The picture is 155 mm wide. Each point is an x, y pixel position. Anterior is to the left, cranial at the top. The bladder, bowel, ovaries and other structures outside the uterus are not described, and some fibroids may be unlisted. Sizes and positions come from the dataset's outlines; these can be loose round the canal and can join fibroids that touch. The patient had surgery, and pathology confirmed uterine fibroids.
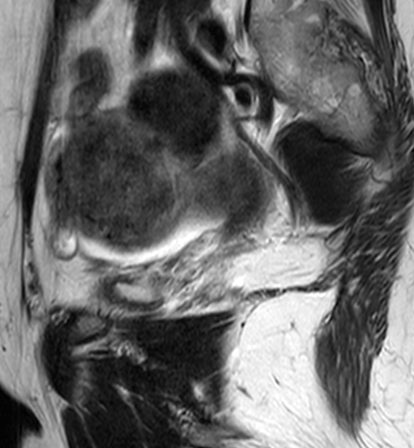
Pelvic MRI, sagittal T2 slice, cropped.
The slice passes through the lateral part of the uterus. Three fibroids are recorded on this image. Fibroid 1: 47 x 41 mm, intramural, reaching the serosa, T2 hypointense to the myometrium. Fibroid 2: 39 x 32 mm, T2 hypointense to the myometrium. Fibroid 3: 35 x 25 mm, T2 isointense to the myometrium.
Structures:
- Myometrium: (61, 211)
- Fibroid 1: (114, 175)
- Fibroid 2: (180, 107)
- Fibroid 3: (232, 188)